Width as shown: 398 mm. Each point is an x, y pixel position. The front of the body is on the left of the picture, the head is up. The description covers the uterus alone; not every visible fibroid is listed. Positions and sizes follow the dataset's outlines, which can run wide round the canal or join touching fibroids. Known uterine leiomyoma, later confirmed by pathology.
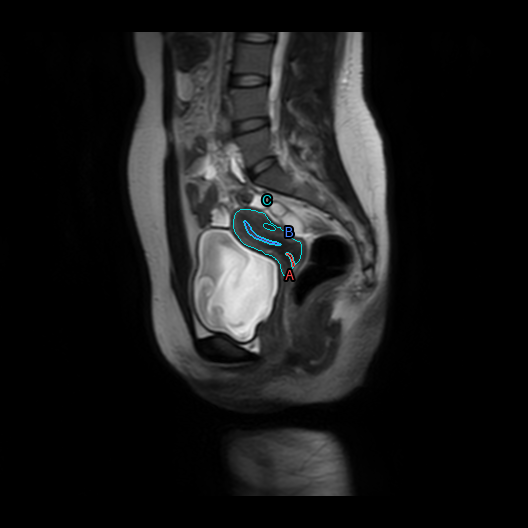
Pelvic MRI, T2-weighted sagittal section, with lettered outlines.
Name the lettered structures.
A: endocervical canal
B: endometrium
C: myometrium and cervical stroma
Level: along the endocervical canal and up the endometrial canal. The uterus lies anteverted. The uterus is 6.1 x 3.6 cm on this image, fibroids included. A 9 x 4 mm fibroid is seen in the posterior body just above the isthmus at (267, 226).